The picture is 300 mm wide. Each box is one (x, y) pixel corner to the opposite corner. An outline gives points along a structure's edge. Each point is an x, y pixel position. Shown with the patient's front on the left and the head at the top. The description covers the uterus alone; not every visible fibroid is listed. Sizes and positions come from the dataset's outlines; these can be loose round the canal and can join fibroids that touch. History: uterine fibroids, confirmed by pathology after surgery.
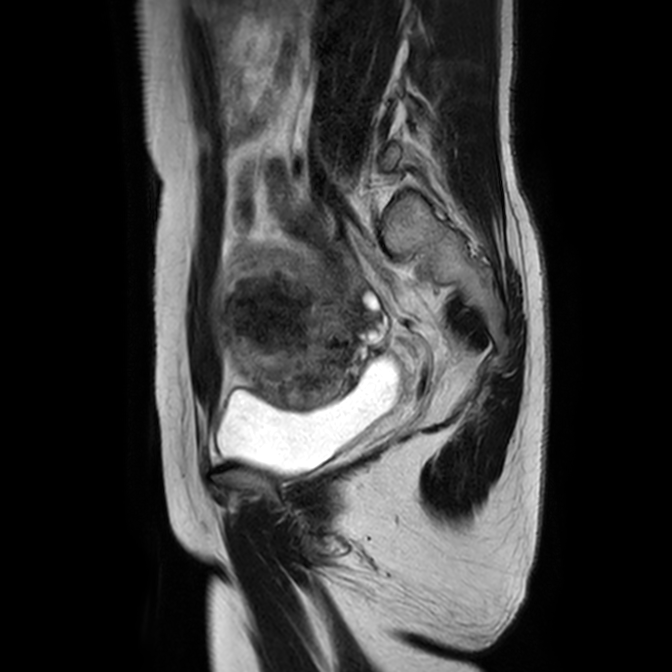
MRI of the uterus, sagittal T2-weighted image, full field of view.
This image runs through the lateral part of the uterus. There is a 40 x 39 mm leiomyoma. It is larger on neighboring slices. It is T2 hypointense to the myometrium.
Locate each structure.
The uterus with any fibroids lies at outline 287,243 320,247 337,263 365,320 362,342 367,348 352,372 328,401 306,410 289,410 252,389 228,356 218,325 217,293 230,254.
The leiomyoma occupies outline 258,271 283,272 311,294 309,329 300,344 284,353 256,351 226,323 232,286.